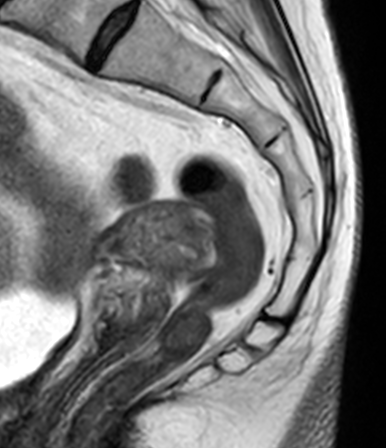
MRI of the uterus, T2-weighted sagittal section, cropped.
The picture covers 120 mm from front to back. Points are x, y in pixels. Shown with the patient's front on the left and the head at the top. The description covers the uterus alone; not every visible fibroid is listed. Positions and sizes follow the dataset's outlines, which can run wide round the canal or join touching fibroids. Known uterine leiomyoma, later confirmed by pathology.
The slice passes through the lateral part of the uterus, away from the endometrium.
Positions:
- Myometrium: (141, 264)